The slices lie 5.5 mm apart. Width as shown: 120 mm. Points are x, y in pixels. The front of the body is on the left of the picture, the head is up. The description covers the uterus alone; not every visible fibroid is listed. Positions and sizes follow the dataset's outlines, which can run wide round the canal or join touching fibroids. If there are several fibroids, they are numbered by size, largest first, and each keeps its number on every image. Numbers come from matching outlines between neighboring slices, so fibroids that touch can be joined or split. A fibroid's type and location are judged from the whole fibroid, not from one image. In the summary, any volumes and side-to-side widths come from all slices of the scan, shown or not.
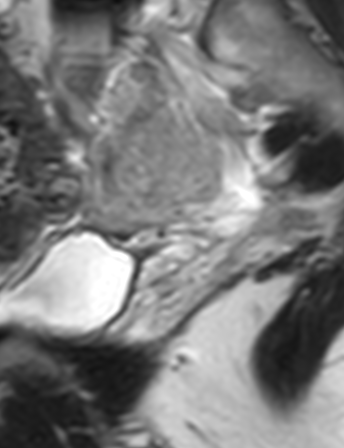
MRI of the pelvis: 12 sagittal T2-weighted images, ordered from the patient's right to left.
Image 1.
The slice passes through the right lateral part of the uterus, away from the endometrium. Points: myometrium (142, 176).
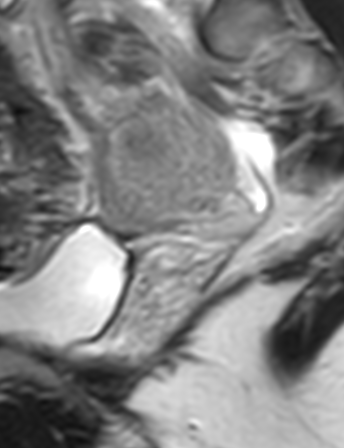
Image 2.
This image runs through the right lateral part of the uterus. Points: myometrium (165, 168).
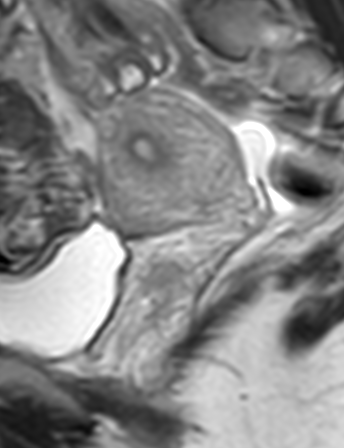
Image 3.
The slice passes through the body of the uterus and its endometrium. Points: myometrium (198, 178), endometrial canal (142, 148).
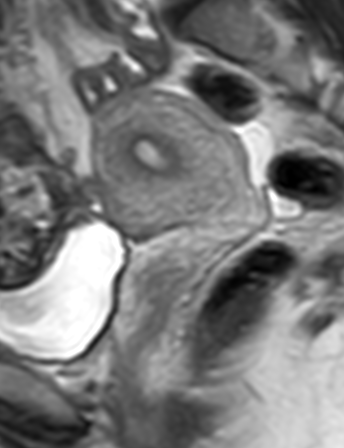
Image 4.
This image runs through the endometrial canal. Points: myometrium (207, 183), endometrial canal (144, 150).
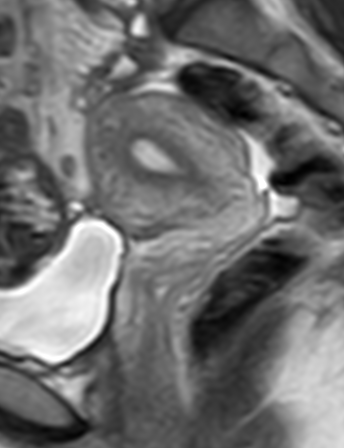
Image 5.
The plane lies through the body of the uterus and its endometrium. Points: myometrium (217, 196), endometrial canal (146, 152).
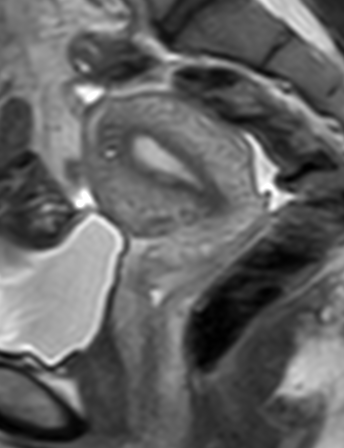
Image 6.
Level: through the endometrial canal. A 16 x 10 mm fibroid is seen at the anterior fundus. It is hypointense to the myometrium on T2. Points: myometrium (196, 226), endometrial canal (146, 152), fibroid (111, 133).
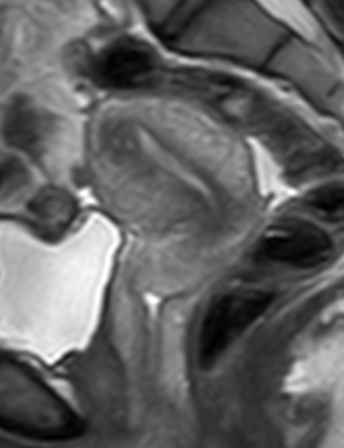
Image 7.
The slice passes through the body of the uterus and its endometrium. A submucosal fibroid at the anterior fundus measures 18 x 16 mm. It is hypointense to the myometrium on T2. Points: cervical stroma (176, 243), endometrial canal (150, 150), fibroid (118, 137).
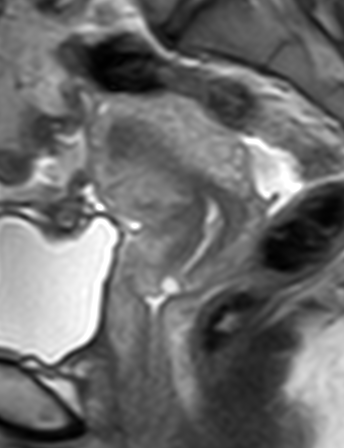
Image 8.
Level: through the endocervical canal, with the endometrium out of plane. A 14 x 10 mm fibroid is seen in the anterior fundus. On T2 it is hypointense relative to the myometrium. There is a nabothian cyst of 8 mm. Points: myometrium (178, 152), endocervical canal (213, 224), fibroid (120, 139), nabothian cyst (170, 282).
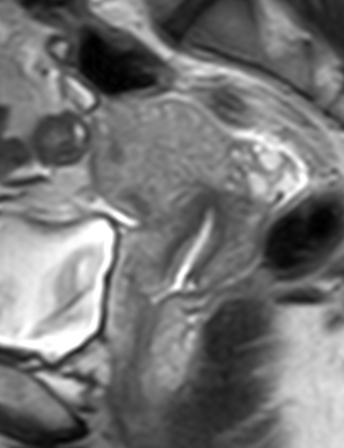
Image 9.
The slice passes through the endocervical canal, with the endometrium out of plane. A fibroid at the anterior fundus measures 10 x 6 mm. A 4 mm nabothian cyst is seen. Points: myometrium (176, 165), endocervical canal (196, 248), fibroid (116, 152), nabothian cyst (189, 285).
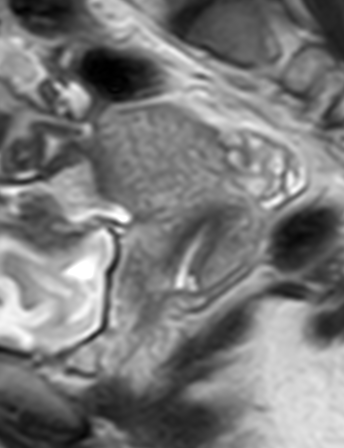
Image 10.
This image runs through the endocervical canal, with the endometrium out of plane. A 6 mm nabothian cyst is seen. Points: myometrium (159, 161), endocervical canal (191, 252), nabothian cyst (191, 278).
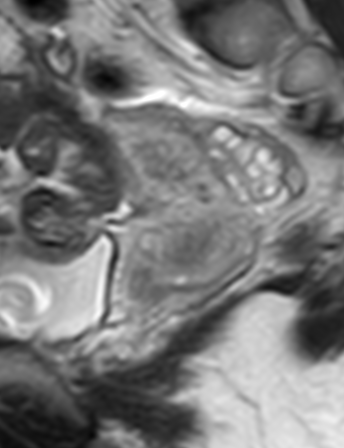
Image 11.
The slice passes through the left lateral part of the uterus, away from the endometrium. A 4 mm nabothian cyst is seen. Points: myometrium (198, 228), nabothian cyst (178, 278).
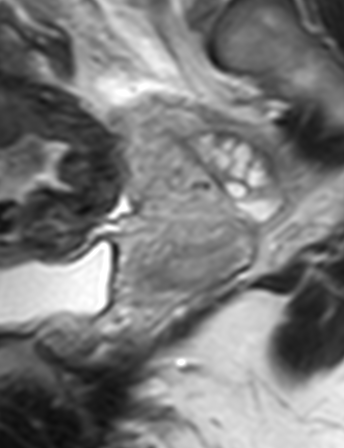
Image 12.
This image runs through the left lateral part of the uterus, away from the endometrium. Points: cervical stroma (204, 239).
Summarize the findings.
- Anteverted uterus.
- A single fibroid is recorded.
- The fibroid (image 7): 18 x 16 mm, submucosal, at the anterior fundus, T2 hypointense to the myometrium.
- Nabothian cysts measure up to 8 mm.